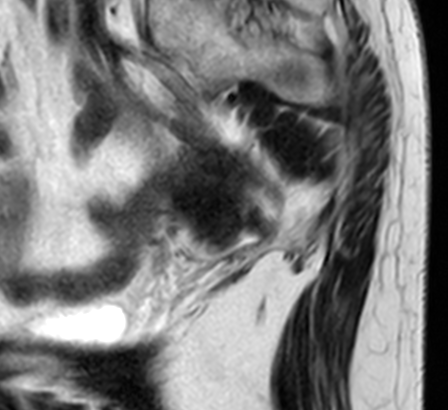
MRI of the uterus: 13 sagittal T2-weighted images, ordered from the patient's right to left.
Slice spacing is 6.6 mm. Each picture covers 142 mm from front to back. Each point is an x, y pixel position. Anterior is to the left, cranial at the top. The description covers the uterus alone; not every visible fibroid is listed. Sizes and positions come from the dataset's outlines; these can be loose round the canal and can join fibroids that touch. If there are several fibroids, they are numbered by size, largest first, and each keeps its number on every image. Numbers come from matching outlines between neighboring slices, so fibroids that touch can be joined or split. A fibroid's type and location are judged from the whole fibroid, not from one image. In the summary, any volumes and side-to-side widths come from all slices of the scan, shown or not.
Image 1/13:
This image runs through fibroid tissue at the edge of the uterus. One fibroid is recorded on this image. Fibroid 1 at (205, 187): 3.0 x 2.5 cm, in the anterior body just above the isthmus, T2 hypointense to the myometrium.
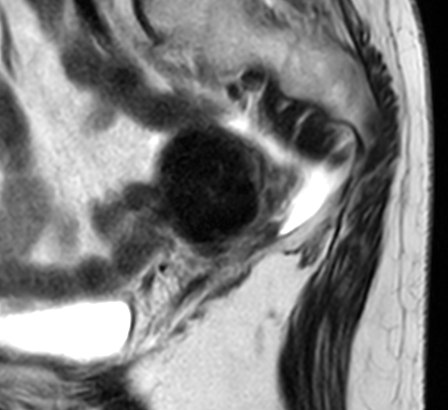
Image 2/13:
This image runs through the right lateral part of the uterus. One fibroid is recorded on this image. Fibroid 1 at (204, 169): 3.9 x 3.0 cm, low in the anterior body, near the isthmus, T2 hypointense to the myometrium.
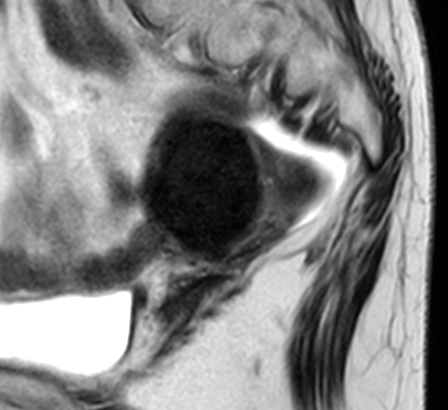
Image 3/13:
This image runs through the myometrium, at the margin of the endometrial canal. At least two fibroids are seen. Fibroid 1 at (202, 179): 4.6 x 3.8 cm, transmural (submucosal/subserosal), low in the anterior body, near the isthmus. Fibroid 6 at (298, 187): 1.2 x 1.0 cm, intramural. Both are T2 hypointense to the myometrium.
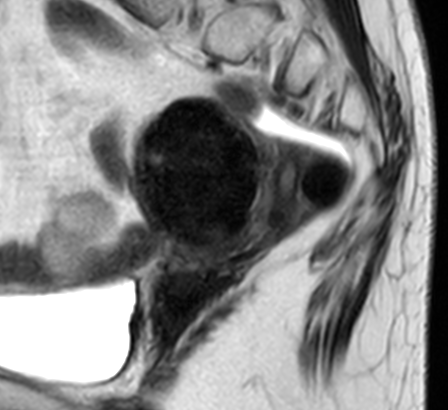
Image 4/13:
This image runs through the edge of the endometrial canal. This slice shows at least three fibroids. Fibroid 1 at (196, 168): 4.8 x 4.0 cm, transmural (submucosal/subserosal), low in the anterior body, near the isthmus, T2 hypointense to the myometrium. Fibroid 3 at (323, 183): 1.6 x 1.4 cm, at the posterior fundus, T2 hypointense to the myometrium. Fibroid 7 at (276, 218): 6 x 4 mm, in the posterior body.
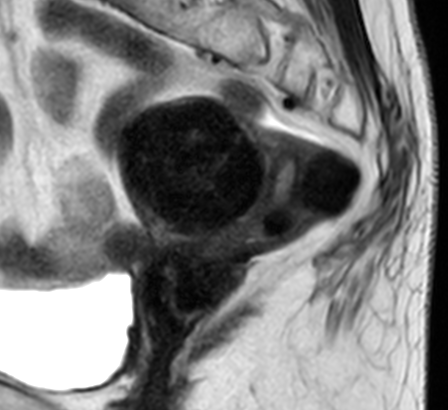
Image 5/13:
The plane lies along the endocervical canal and up the endometrial canal. At least three fibroids are seen. Fibroid 1 at (188, 160): 4.9 x 4.4 cm, transmural (submucosal/subserosal), in the anterior body just above the isthmus. Fibroid 3 at (329, 180): 2.1 x 1.8 cm, in the posterior fundus. Fibroid 7 at (277, 221): 1.1 x 0.7 cm, in the posterior uterine body. All are T2 hypointense to the myometrium.
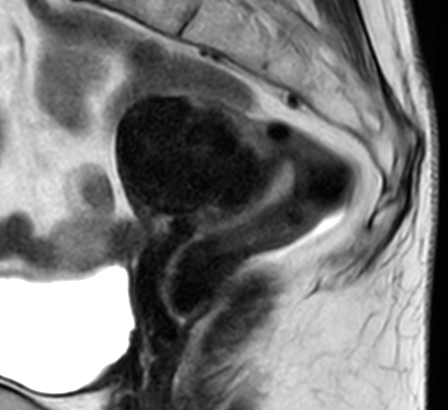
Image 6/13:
Level: through the endometrial and endocervical canals. This slice shows at least five fibroids. Fibroid 1 at (176, 154): 4.7 x 3.7 cm, transmural (submucosal/subserosal), low in the anterior body, near the isthmus, T2 hypointense to the myometrium. Fibroid 3 at (327, 183): 1.7 x 1.4 cm, at the posterior fundus, T2 hypointense to the myometrium. Fibroid 9 at (279, 130): 8 x 7 mm, intramural/subserosal, in the fundus. Fibroid 10 at (180, 224): 8 x 6 mm. Fibroid 11 at (295, 213): 7 x 5 mm, in the posterior body.
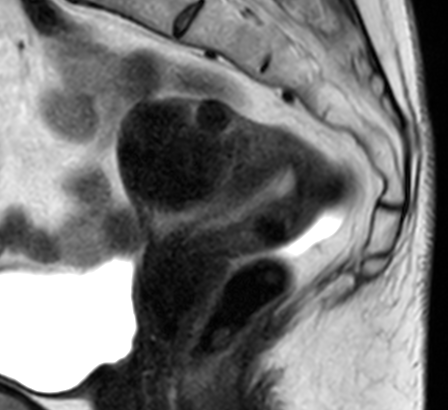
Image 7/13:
The slice passes through the body of the uterus and its endometrium. At least three fibroids are seen. Fibroid 1 at (165, 160): 4.1 x 3.6 cm, transmural (submucosal/subserosal), in the anterior body just above the isthmus. Fibroid 3 at (329, 190): 1.0 x 0.9 cm, in the posterior fundus. Fibroid 5 at (273, 230): 1.3 x 1.1 cm, intramural/subserosal, in the posterior body. All are T2 hypointense to the myometrium.
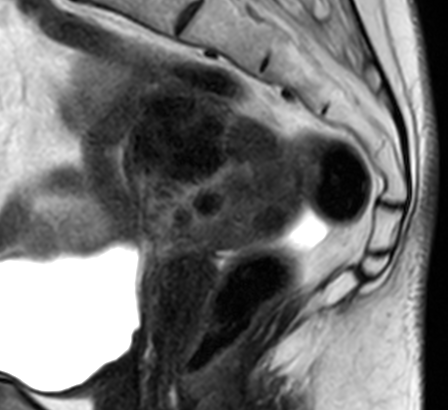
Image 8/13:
The plane lies through the left lateral part of the uterus. This slice shows at least four fibroids. Fibroid 2 at (180, 138): 4.7 x 2.9 cm, at the anterior isthmus, T2 hypointense to the myometrium. Fibroid 5 at (266, 221): 1.1 x 0.8 cm, intramural/subserosal, in the posterior uterine body, T2 hypointense to the myometrium. Fibroid 8 at (208, 202): 10 x 8 mm, intramural, in the anterior body just above the isthmus, T2 hypointense to the myometrium. Fibroid 12 at (182, 216): 6 x 5 mm, intramural, at the anterior isthmus.
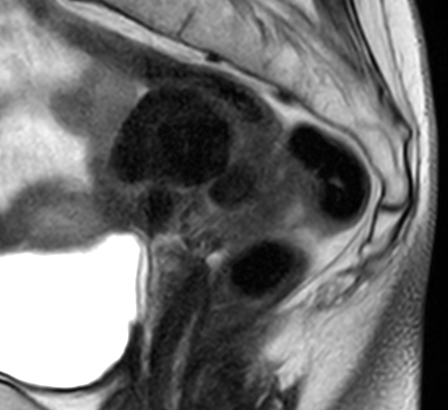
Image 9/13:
The plane lies through the left lateral part of the uterus. Two fibroids are recorded on this image. Fibroid 2 at (174, 135): 4.7 x 3.9 cm, in the anterior isthmus. Fibroid 4 at (154, 205): 1.3 x 1.1 cm, intramural/subserosal, at the anterior isthmus. Both are hypointense to the myometrium on T2.
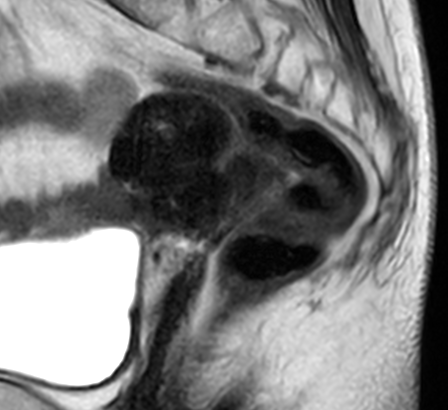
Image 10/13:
The plane lies through the left lateral part of the uterus, away from the endometrium. At least one fibroid is seen. Fibroid 2 at (166, 147): 4.9 x 4.0 cm, in the anterior isthmus, T2 hypointense to the myometrium.
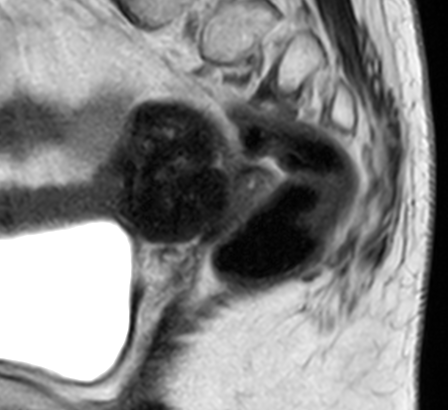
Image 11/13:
The plane lies through the left lateral part of the uterus. At least one fibroid is seen. Fibroid 2 at (174, 194): 4.8 x 3.5 cm, in the anterior isthmus, T2 hypointense to the myometrium.
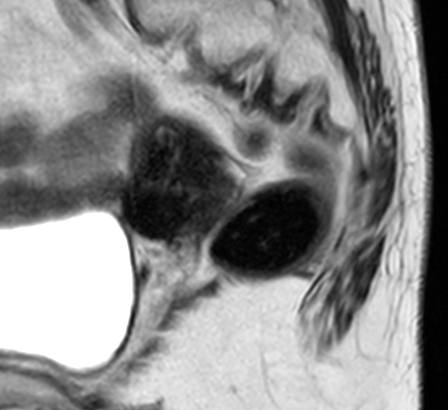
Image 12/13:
Level: through a fibroid, away from the endometrium. One fibroid is recorded on this image. Fibroid 2 at (180, 187): 4.0 x 3.6 cm, at the anterior isthmus.
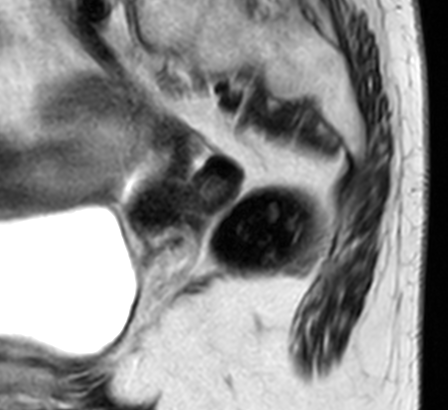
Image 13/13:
The plane lies through a fibroid, away from the endometrium. At least one fibroid is seen. Fibroid 2 at (158, 204): 2.1 x 1.5 cm, in the anterior isthmus, T2 hypointense to the myometrium.
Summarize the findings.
Uterine size with any fibroids: about 8.8 x 6.8 x 8.6 cm, 170 mL. 12 fibroids are numbered. Fibroid 1, the largest (image 5): 4.9 x 4.4 x 4.6 cm, transmural (submucosal/subserosal), in the anterior body just above the isthmus, T2 hypointense to the myometrium. Fibroid 2 (image 10): 4.9 x 4.0 x 4.0 cm, in the anterior isthmus, T2 hypointense to the myometrium. Fibroid 3 (image 5): 2.1 x 1.8 cm, at the posterior fundus, T2 hypointense to the myometrium. Total fibroid volume is about 99 mL. Pathology after surgery confirmed uterine fibroids.